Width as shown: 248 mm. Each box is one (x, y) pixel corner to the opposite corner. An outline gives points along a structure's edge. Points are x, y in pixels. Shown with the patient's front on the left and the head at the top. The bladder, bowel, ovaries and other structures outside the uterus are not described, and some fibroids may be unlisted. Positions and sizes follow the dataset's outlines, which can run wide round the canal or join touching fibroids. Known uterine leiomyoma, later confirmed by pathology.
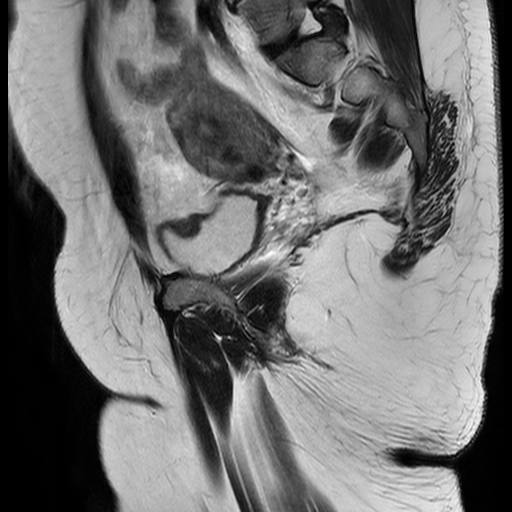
MRI of the uterus, T2-weighted sagittal section, full field of view.
Level: through the edge of the endometrial canal. Three myomas are recorded on this image. Myoma 1: 10 x 9 mm, intramural, in the anterior body, T2 hypointense to the myometrium. Myoma 2: 9 x 7 mm, intramural, low in the anterior body, near the isthmus. Myoma 3: 6 x 4 mm, intramural.
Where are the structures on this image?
The whole uterus occupies outline 205,78 214,78 247,102 280,135 282,172 278,176 232,183 205,176 183,156 170,126 170,110 181,91.
The endometrium occupies outline 201,117 213,135 211,135 201,129 200,127.
Myoma 1 is seen at box (223, 145) to (242, 163).
Myoma 2 occupies box (247, 164) to (261, 180).
Myoma 3 is seen at box (209, 118) to (219, 126).